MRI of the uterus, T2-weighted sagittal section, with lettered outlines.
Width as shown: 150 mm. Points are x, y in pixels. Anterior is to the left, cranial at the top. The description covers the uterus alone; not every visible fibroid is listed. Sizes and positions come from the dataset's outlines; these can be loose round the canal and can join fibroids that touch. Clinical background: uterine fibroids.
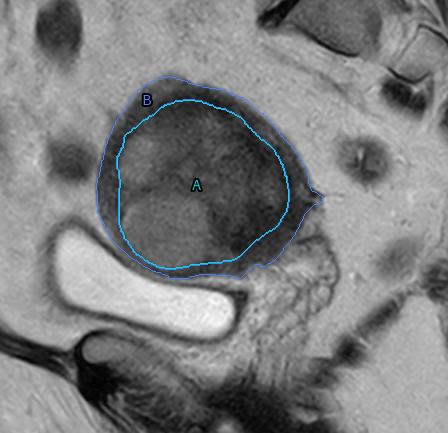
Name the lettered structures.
A: fibroid
B: myometrium
This image runs through the lateral part of the uterus. There is a 60 x 58 mm intramural fibroid. It reaches the serosa. It is heterogeneous on T2, with areas of lower and higher signal.